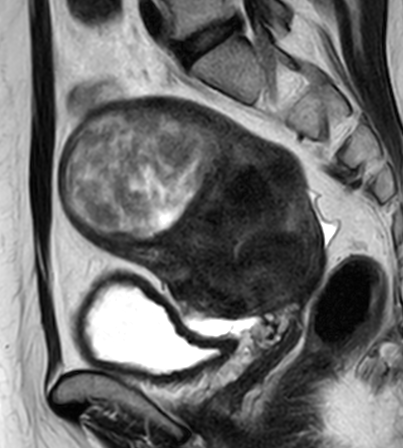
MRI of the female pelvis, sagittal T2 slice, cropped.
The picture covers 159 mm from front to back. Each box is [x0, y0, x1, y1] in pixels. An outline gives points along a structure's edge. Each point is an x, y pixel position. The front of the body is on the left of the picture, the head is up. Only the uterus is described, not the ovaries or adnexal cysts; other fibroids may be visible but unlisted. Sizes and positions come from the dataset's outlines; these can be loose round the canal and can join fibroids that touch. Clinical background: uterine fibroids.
The slice passes through the lateral part of the uterus, away from the endometrium. At least four leiomyomas are seen. Leiomyoma 1: 65 x 52 mm, intramural/subserosal, heterogeneous T2 signal. Leiomyoma 2: 29 x 28 mm, intramural, T2 isointense to the myometrium. Leiomyoma 3: 18 x 16 mm, T2 hypointense to the myometrium. Leiomyoma 4: 13 x 11 mm, intramural/subserosal, T2 hypointense to the myometrium. Leiomyoma 1 lies mostly within the myometrium and has a subserosal part.
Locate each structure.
The uterus lies at outline 151,97 194,104 289,155 320,228 323,273 314,286 257,314 203,315 174,298 163,275 95,245 71,222 58,169 76,129 92,109.
Leiomyoma 1: outline 141,109 207,130 217,157 182,215 168,226 139,237 102,233 64,206 68,155 92,119.
Leiomyoma 2 occupies outline 260,230 289,230 302,238 304,273 290,289 265,291 244,281 238,250 247,233.
Leiomyoma 3: outline 244,164 247,164 255,170 262,180 266,192 257,201 233,203 226,198 223,184 231,170.
Leiomyoma 4 lies at outline 279,157 286,159 296,169 296,182 290,187 279,186 271,178 270,164.